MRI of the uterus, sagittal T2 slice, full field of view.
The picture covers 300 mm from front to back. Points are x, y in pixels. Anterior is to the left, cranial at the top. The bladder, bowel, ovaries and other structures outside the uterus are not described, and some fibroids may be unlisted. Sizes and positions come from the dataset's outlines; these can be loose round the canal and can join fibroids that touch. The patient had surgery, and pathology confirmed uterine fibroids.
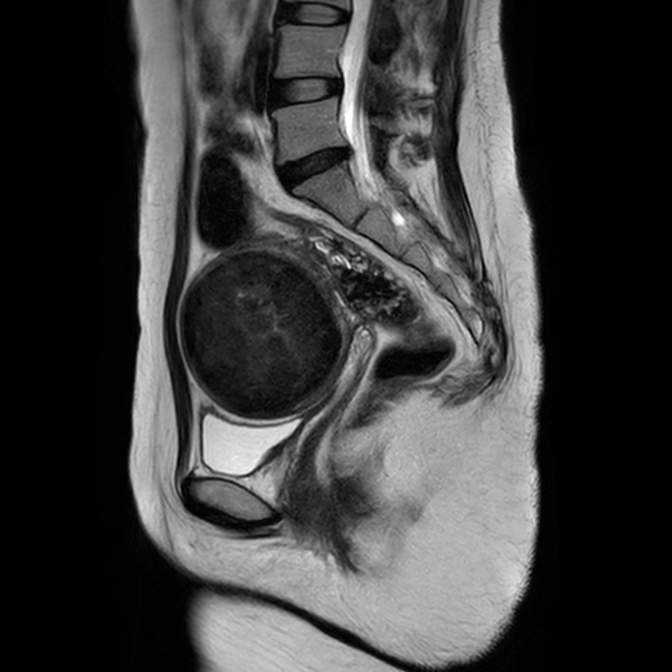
The slice passes through the lateral part of the uterus. There is a 7.2 x 6.7 cm intramural/subserosal fibroid. It is hypointense to the myometrium on T2.
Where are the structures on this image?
The myometrium is seen at (294, 253).
The fibroid is seen at (261, 336).